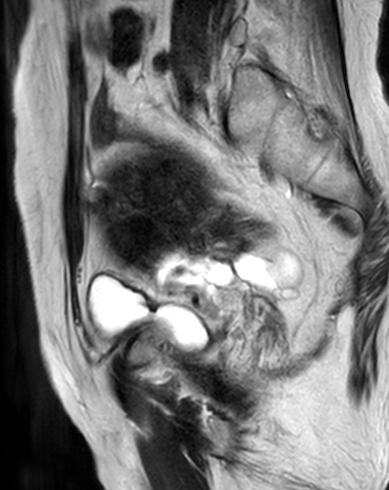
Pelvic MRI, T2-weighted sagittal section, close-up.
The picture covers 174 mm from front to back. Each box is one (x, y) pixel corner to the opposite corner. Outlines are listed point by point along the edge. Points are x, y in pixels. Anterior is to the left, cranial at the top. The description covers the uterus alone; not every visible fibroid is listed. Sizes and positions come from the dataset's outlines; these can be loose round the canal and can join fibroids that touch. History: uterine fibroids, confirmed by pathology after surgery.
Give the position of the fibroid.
Box (96, 161) to (213, 265).
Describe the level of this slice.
The plane lies through the lateral part of the uterus.
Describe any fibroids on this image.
A fibroid measures 5.3 x 4.8 cm. It is larger on neighboring slices. It is hypointense to the myometrium on T2.